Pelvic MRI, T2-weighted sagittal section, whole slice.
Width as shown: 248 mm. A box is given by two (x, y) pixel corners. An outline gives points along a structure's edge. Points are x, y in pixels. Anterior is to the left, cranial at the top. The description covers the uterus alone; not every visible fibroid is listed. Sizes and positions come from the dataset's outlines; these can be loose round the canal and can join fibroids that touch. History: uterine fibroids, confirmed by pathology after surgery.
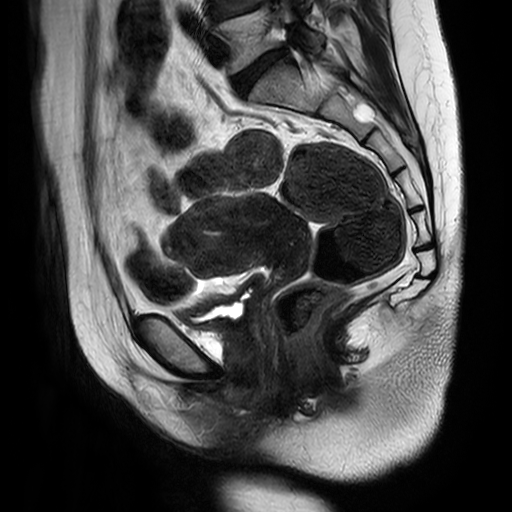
This image runs through the edge of the endometrial canal. Five myomas are recorded on this image. Myoma 1: 1.6 x 1.4 cm, intramural, in the posterior isthmus, T2 isointense to the myometrium. Myoma 2: 1.6 x 1.1 cm, intramural, high in the anterior body, near the fundus, T2 isointense to the myometrium. Myoma 3: 1.4 x 0.9 cm, intramural, at the anterior fundus, T2 isointense to the myometrium. Myoma 4: 5 x 4 mm, intramural/subserosal, in the posterior fundus. Myoma 5: 4 x 3 mm, intramural/subserosal, at the posterior fundus.
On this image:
- Uterus with any fibroids: outline (252, 193) (273, 197) (305, 222) (308, 252) (300, 268) (279, 276) (270, 265) (261, 265) (200, 279) (166, 253) (161, 236) (194, 204) (218, 195)
- Endometrium: box (203, 231)-(221, 235)
- Myoma 1: outline (252, 197) (272, 206) (272, 213) (265, 222) (250, 224) (246, 220) (242, 212) (242, 205) (247, 199)
- Myoma 2: outline (206, 251) (214, 251) (217, 253) (222, 262) (221, 266) (205, 274) (196, 273) (192, 270) (194, 259)
- Myoma 3: outline (183, 230) (194, 239) (196, 252) (191, 256) (186, 254) (177, 243) (176, 235)
- Myoma 4: box (205, 199)-(213, 206)
- Myoma 5: box (195, 203)-(200, 210)